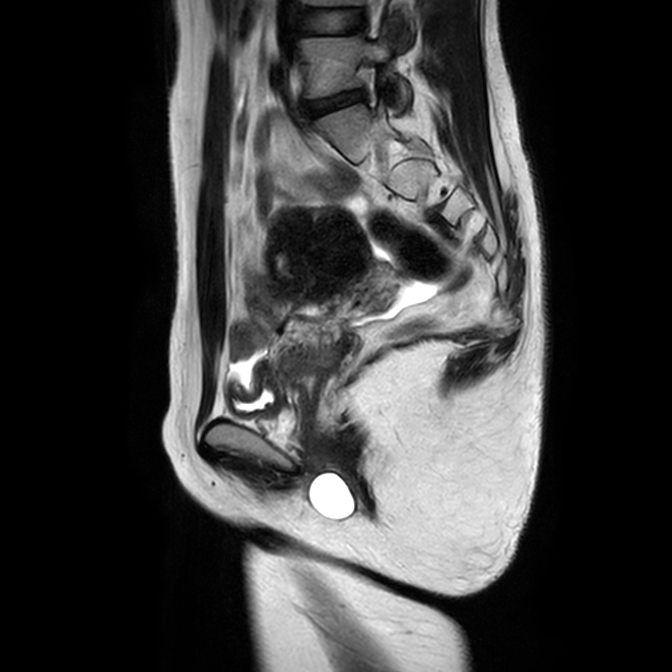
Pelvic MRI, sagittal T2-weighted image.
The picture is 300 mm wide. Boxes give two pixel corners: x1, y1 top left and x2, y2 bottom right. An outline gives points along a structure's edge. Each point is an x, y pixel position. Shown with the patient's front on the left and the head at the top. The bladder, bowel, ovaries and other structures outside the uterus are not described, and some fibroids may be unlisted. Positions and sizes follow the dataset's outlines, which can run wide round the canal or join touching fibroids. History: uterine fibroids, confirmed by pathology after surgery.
Level: through the lateral part of the uterus. There is a 4.9 x 4.4 cm subserosal leiomyoma. On T2 it is hypointense relative to the myometrium.
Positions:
- Uterus: outline 325,205 352,213 368,239 371,257 400,274 399,294 383,311 335,319 305,298 282,292 269,272 263,255 275,215 288,208
- Leiomyoma: outline 325,205 353,214 368,239 371,260 360,279 332,299 315,302 282,292 263,255 278,212